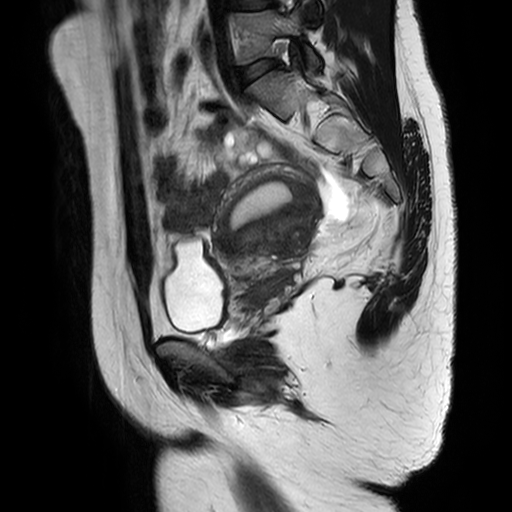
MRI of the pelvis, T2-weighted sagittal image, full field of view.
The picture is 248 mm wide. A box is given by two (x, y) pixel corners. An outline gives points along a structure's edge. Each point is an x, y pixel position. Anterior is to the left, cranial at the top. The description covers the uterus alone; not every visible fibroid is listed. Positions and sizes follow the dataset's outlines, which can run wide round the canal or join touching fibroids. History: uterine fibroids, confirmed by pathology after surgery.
Findings: Level: through the body of the uterus and its endometrium. Two fibroids are recorded on this image. Fibroid 1: 15 x 13 mm, intramural, in the posterior body, T2 isointense to the myometrium. Fibroid 2: 7 x 6 mm, in the fundus.
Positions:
- Uterus with any fibroids: outline (271, 164) (295, 166) (313, 178) (321, 201) (319, 218) (303, 252) (271, 261) (249, 274) (231, 273) (217, 253) (212, 230) (216, 209) (224, 191) (241, 174)
- Endometrium: outline (268, 182) (282, 183) (288, 189) (290, 199) (270, 213) (242, 224) (234, 232) (230, 226) (230, 216) (236, 204) (254, 189)
- Fibroid 1: outline (294, 225) (304, 226) (307, 229) (308, 237) (304, 247) (300, 251) (290, 252) (284, 248) (283, 233) (287, 227)
- Fibroid 2: box (292, 185)-(306, 195)
Impression: Uterine fibroids; the largest on this image measures 15 x 13 mm.